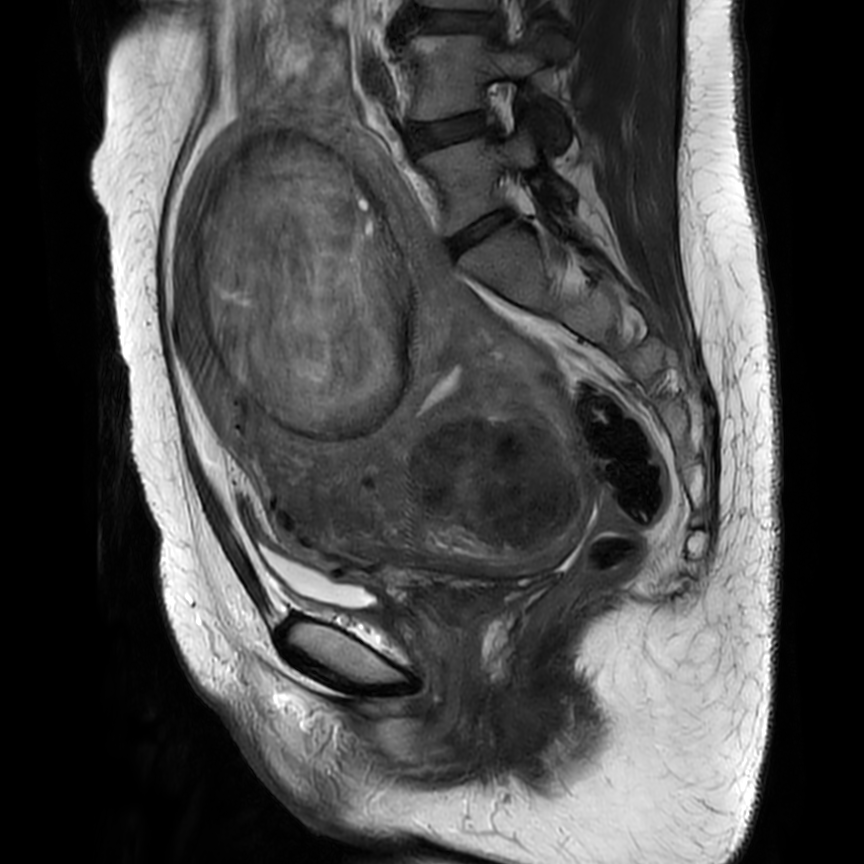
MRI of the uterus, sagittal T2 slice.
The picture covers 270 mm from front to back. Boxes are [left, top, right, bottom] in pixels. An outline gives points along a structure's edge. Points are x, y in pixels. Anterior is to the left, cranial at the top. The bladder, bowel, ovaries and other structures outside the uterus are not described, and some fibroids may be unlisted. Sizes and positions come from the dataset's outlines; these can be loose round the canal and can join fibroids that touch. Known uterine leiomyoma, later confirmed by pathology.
This image runs through the body of the uterus and its endometrium. This slice shows at least two fibroids. Fibroid 1: 101 x 66 mm, intramural. Fibroid 2: 55 x 44 mm, in the posterior uterine body, T2 hypointense to the myometrium. The distance from fibroid 1 to the endometrium is 6 mm.
Structures:
- Uterus with any fibroids: box [173, 105, 590, 643]
- Endometrium: outline 460,365 458,386 416,420 425,399
- Fibroid 1: box [196, 133, 413, 443]
- Fibroid 2: box [407, 418, 576, 554]